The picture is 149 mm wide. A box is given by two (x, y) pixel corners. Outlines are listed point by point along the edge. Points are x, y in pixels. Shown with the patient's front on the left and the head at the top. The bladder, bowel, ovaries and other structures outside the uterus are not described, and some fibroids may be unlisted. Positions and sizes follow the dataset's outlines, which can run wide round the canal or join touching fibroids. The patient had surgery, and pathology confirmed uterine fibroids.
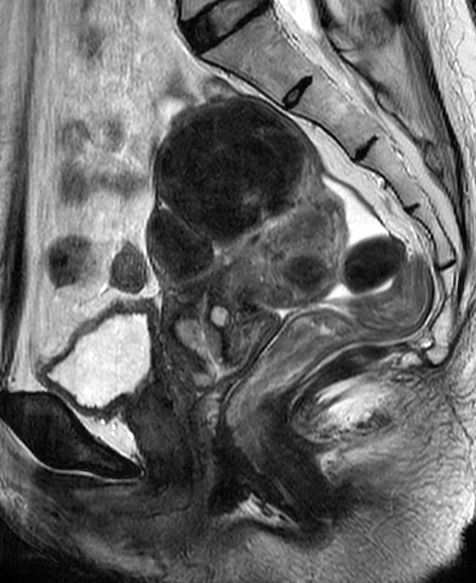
MRI of the female pelvis, sagittal T2-weighted image, close-up.
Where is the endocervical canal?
Outline (204, 295) (204, 317) (217, 334) (220, 360) (225, 367) (221, 377) (216, 377) (202, 356) (182, 341) (176, 332) (177, 326) (182, 321) (193, 319) (198, 314).
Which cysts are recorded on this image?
There is a nabothian cyst of 7 mm.
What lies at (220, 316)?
Nabothian cyst.
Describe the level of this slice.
Level: through the cervix and its canal but beside the endometrium.
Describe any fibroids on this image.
Two fibroids are recorded on this image. Fibroid 1 at (231, 172): 62 x 44 mm, intramural/subserosal. Fibroid 2 at (306, 271): 14 x 10 mm. Both are hypointense to the myometrium on T2. Fibroid 1 lies mostly within the myometrium and has a subserosal part.